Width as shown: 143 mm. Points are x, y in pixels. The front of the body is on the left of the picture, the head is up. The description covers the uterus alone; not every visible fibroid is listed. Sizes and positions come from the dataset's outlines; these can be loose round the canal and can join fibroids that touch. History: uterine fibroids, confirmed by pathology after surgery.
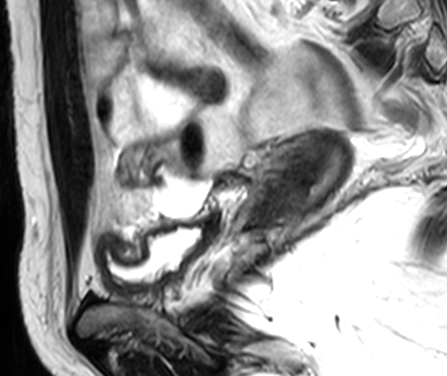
MRI of the pelvis, T2-weighted sagittal section, cropped.
The plane lies through the cervix, with little or none of the uterine body in plane.
[{"name": "cervical stroma", "at": "(310, 163)"}]